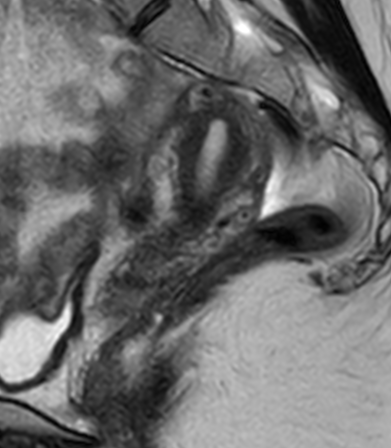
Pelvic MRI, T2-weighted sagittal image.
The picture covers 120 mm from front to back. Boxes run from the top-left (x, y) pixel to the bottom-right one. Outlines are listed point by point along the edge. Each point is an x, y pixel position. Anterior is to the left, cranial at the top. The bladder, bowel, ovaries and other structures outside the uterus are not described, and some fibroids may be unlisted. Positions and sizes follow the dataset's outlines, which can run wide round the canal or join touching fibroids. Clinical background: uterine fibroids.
This image runs through the body of the uterus and its endometrium. At least three myomas are seen. Myoma 1: 12 x 10 mm, at the anterior isthmus, T2 hypointense to the myometrium. Myoma 2: 4 x 3 mm, intramural, low in the posterior body, near the isthmus. Myoma 3: 4 x 3 mm, intramural, at the fundus. This slice cuts myoma 1 off-center. The endometrium is about 6 mm thick on this image.
The uterus occupies box (112, 81) to (271, 287).
The endometrial canal lies at box (196, 117) to (227, 205).
Myoma 1: box (125, 194) to (154, 229).
Myoma 2: box (217, 217) to (229, 226).
Myoma 3 occupies box (201, 87) to (211, 96).